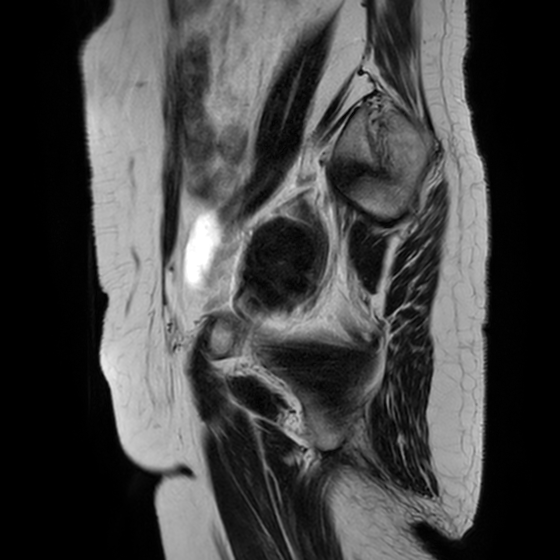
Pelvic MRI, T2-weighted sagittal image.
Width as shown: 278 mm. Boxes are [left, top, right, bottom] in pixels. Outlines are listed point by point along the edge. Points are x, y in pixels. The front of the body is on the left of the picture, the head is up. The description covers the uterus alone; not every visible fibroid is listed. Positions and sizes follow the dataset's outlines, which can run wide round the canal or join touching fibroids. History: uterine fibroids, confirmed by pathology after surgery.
The plane lies through a fibroid, away from the endometrium. A fibroid measures 58 x 44 mm. It is hypointense to the myometrium on T2.
The fibroid occupies outline 277,218 309,224 324,233 322,283 296,310 272,317 250,316 236,310 234,303 249,241 260,226.